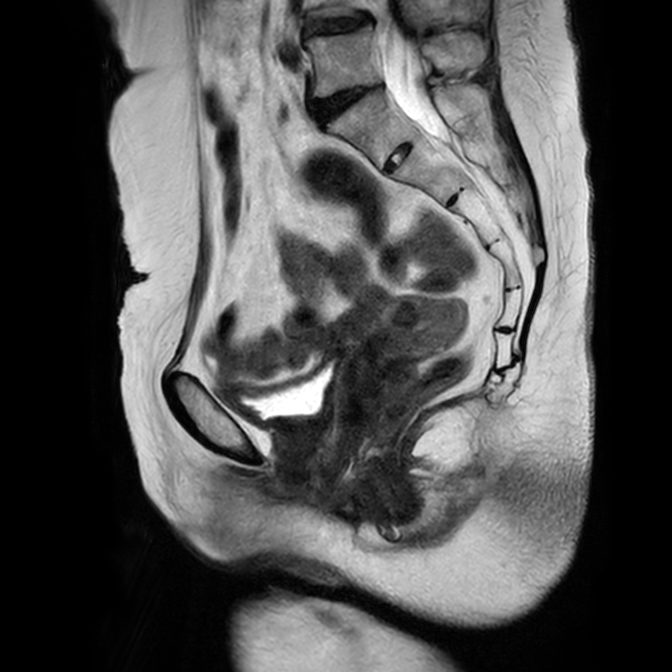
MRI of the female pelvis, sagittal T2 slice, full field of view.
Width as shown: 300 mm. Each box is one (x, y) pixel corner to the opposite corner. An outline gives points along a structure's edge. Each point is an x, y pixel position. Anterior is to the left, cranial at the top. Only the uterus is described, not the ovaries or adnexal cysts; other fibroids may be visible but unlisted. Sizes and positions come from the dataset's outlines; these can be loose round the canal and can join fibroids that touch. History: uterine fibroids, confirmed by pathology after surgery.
The slice passes through the myometrium, at the margin of the endometrial canal. There is a 14 x 10 mm leiomyoma high in the anterior body, near the fundus. On T2 it is hypointense relative to the myometrium.
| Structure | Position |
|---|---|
| whole uterus | box (333, 299) to (467, 437) |
| endometrium | outline 432,319 436,319 428,326 422,329 419,329 414,331 410,331 419,323 426,322 |
| leiomyoma | box (393, 300) to (416, 329) |